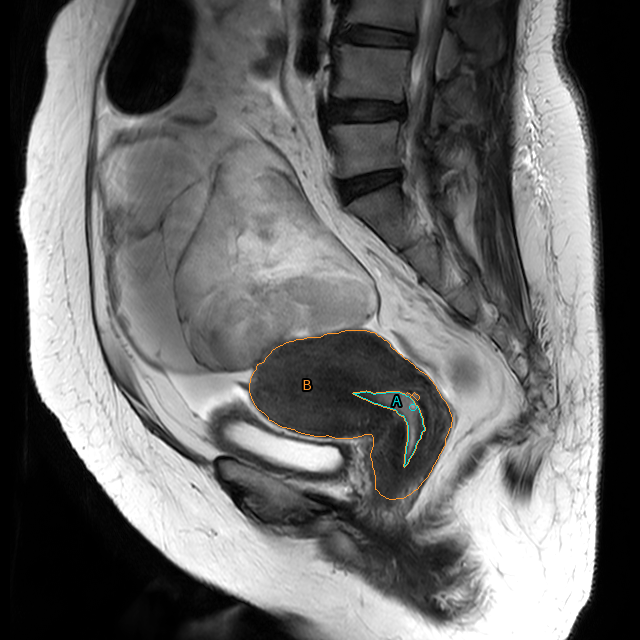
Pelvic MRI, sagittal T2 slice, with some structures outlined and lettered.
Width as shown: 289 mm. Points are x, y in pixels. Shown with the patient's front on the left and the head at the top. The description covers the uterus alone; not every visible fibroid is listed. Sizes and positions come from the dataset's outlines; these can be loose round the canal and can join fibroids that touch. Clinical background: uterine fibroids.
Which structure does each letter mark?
A: endometrial and endocervical canal
B: myometrium and cervical stroma
Level: along the endocervical canal and up the endometrial canal. The uterus lies anteverted. The endometrium is about 8 mm thick on this image. At least three nabothian cysts are seen, the largest 4 mm.